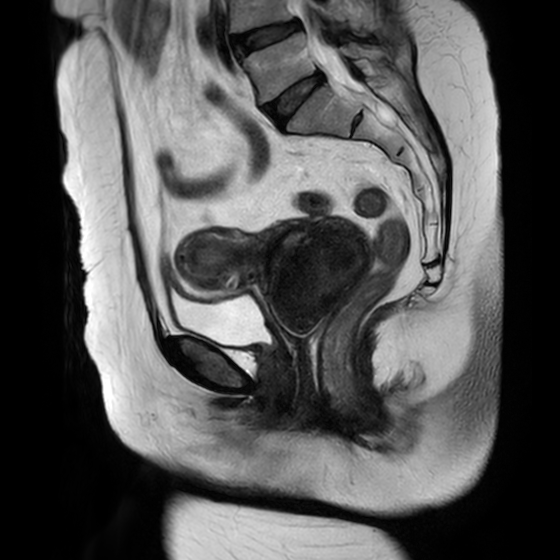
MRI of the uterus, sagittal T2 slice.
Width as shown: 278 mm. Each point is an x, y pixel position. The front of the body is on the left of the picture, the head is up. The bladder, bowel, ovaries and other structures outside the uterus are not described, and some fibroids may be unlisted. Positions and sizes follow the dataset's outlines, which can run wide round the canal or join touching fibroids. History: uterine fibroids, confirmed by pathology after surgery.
This image runs through the uterine canal. A leiomyoma measures 6.2 x 4.2 cm.
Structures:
- Myometrium: (249, 255)
- Uterine canal (part 1): (294, 239)
- Uterine canal (part 2): (204, 255)
- Leiomyoma: (333, 256)